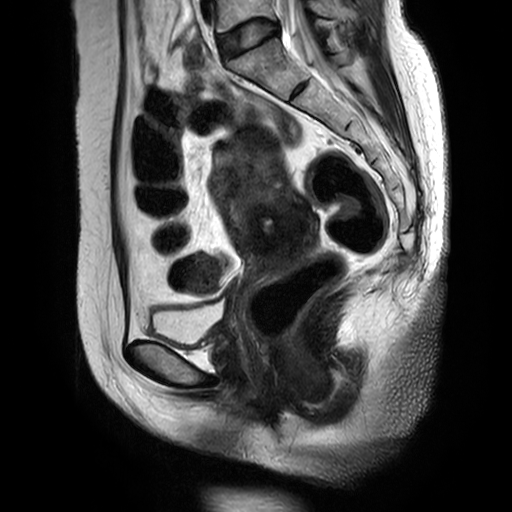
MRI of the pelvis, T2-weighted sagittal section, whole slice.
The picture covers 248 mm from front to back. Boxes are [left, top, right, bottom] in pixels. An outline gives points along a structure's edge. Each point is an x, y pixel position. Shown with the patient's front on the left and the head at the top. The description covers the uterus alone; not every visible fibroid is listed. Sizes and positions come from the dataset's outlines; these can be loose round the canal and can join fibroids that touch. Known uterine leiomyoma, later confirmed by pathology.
The slice passes through the isthmus, with most of the endometrium out of plane. This slice shows at least four leiomyomas. Leiomyoma 1: 2.4 x 1.4 cm, T2 hypointense to the myometrium. Leiomyoma 2: 1.8 x 1.6 cm, intramural/subserosal, T2 isointense to the myometrium. Leiomyoma 3: 1.3 x 0.9 cm, intramural/subserosal. Leiomyoma 4: 7 x 5 mm, intramural/subserosal.
Uterus with any fibroids: box [207, 123, 319, 283].
The canal at the isthmus occupies box [259, 217, 273, 233].
Leiomyoma 1 lies at box [233, 123, 279, 151].
Leiomyoma 2: box [207, 166, 240, 199].
Leiomyoma 3 occupies box [290, 189, 310, 213].
Leiomyoma 4: box [215, 140, 228, 149].